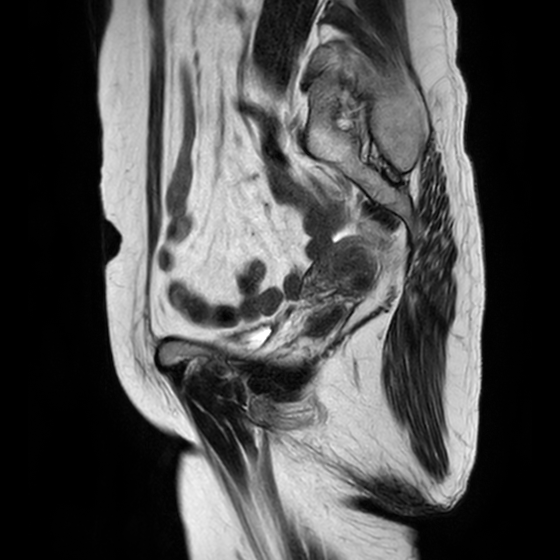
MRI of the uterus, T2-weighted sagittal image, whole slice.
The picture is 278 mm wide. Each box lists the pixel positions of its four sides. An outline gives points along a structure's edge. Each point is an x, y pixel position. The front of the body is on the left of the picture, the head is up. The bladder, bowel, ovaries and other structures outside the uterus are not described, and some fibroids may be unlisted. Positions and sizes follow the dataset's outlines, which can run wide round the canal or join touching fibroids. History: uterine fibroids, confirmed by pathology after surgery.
Level: through the lateral part of the uterus, away from the endometrium. There is a 10 x 10 mm intramural/subserosal fibroid. It bulges the serosal contour. It is hypointense to the myometrium on T2.
[{"name": "whole uterus", "at": "outline (348, 238) (367, 239) (378, 251) (378, 274) (369, 289) (329, 288) (297, 299) (296, 289) (307, 270) (331, 246)"}, {"name": "fibroid", "at": "box left=352, top=272, right=370, bottom=290"}]